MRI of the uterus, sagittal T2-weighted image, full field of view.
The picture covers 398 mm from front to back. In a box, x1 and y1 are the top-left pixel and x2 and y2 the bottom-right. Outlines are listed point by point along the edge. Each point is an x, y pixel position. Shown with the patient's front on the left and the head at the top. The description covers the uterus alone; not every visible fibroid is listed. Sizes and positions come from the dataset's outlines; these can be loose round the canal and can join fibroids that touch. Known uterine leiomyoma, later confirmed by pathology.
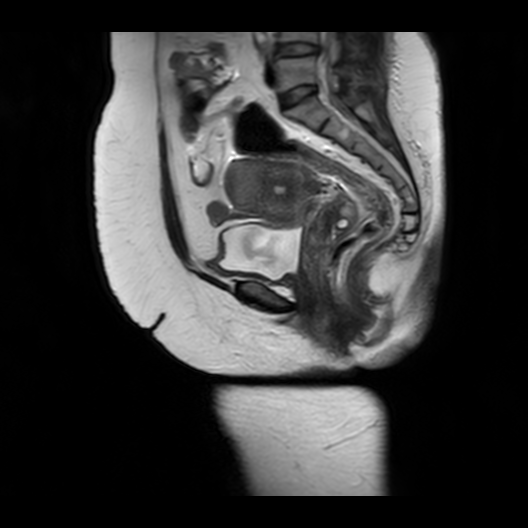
Level: through the endometrial and endocervical canals. The uterus lies anteverted. In this plane the uterus measures 107 x 50 mm, fibroids included. There is a 36 x 26 mm intramural/subserosal fibroid at the fundus. A 9 mm nabothian cyst is seen.